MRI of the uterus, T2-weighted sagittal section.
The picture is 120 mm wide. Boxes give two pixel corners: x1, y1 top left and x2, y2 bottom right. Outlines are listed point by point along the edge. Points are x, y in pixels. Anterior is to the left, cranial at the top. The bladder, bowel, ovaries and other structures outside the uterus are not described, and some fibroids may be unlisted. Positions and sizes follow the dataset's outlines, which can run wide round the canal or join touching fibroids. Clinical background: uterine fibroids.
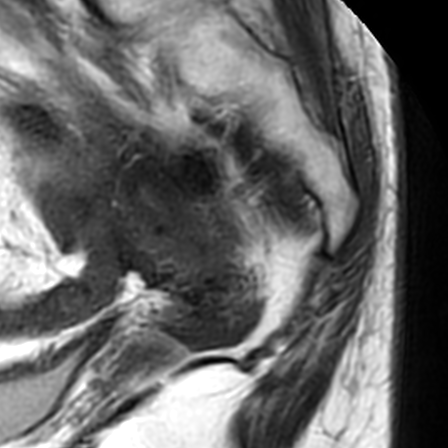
The slice passes through the myometrium, at the margin of the endometrial canal. An intramural/subserosal fibroid measures 16 x 14 mm. It lies mostly within the myometrium and has a subserosal part. It is T2 hypointense to the myometrium.
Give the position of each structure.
Uterus with any fibroids: outline 194,152 215,160 224,187 244,209 260,257 262,289 255,314 239,332 220,344 187,350 167,334 144,327 179,309 162,292 142,289 130,272 115,230 115,192 135,159 180,159.
Endometrial canal: outline 142,187 150,197 150,199 155,204 157,204 162,209 162,210 160,209 157,209 155,207 147,204 144,200 144,199 142,197.
Fibroid: outline 194,152 209,154 220,167 224,175 224,195 220,199 200,204 179,195 172,179 177,160.